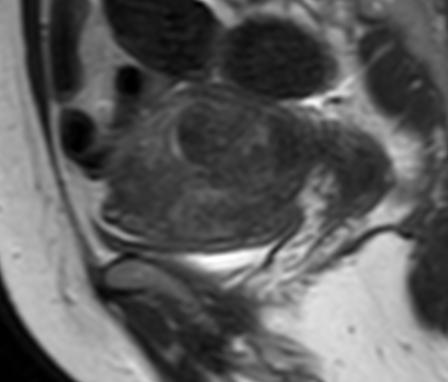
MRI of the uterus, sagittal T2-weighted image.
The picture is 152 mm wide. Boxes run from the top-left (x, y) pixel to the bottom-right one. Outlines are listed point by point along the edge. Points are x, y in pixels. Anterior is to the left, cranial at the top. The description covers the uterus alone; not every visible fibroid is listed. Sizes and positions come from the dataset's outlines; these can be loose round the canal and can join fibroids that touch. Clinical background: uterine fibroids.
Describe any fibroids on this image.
There is a 2.6 x 2.2 cm fibroid at (203, 136). This slice cuts it off-center.
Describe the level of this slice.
The slice passes through the lateral part of the uterus, away from the endometrium.
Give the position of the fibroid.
Box (173, 102) to (235, 170).